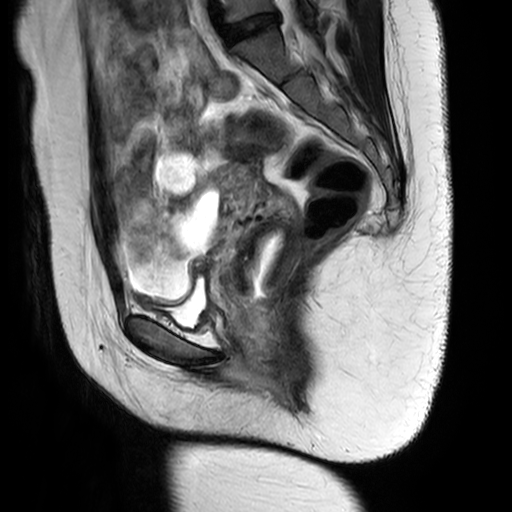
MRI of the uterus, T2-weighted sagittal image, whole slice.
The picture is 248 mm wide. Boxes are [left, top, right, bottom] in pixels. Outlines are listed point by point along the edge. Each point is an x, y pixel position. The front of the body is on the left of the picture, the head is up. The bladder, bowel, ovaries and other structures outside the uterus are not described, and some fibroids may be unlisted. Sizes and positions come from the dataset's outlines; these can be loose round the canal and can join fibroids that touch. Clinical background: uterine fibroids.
Level: through the cervix and its canal but beside the endometrium.
The uterus lies at box [220, 188, 300, 296].
Endocervical canal: box [245, 229, 283, 295].